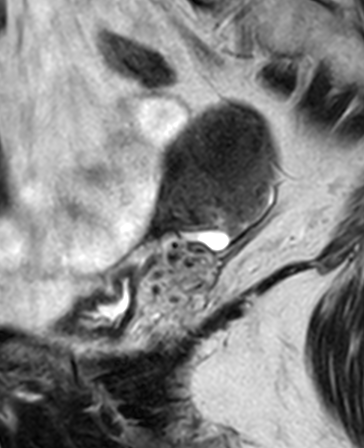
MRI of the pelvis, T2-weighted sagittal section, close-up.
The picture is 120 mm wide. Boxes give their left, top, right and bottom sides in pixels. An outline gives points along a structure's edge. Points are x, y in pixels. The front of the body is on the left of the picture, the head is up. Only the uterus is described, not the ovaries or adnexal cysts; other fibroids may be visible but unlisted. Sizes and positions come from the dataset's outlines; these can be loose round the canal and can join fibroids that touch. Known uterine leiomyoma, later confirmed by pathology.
The slice passes through the lateral part of the uterus. An intramural fibroid measures 25 x 23 mm. On T2 it is hypointense relative to the myometrium.
Uterus: outline (220, 95) (255, 109) (273, 133) (279, 161) (268, 205) (232, 237) (174, 229) (139, 244) (157, 202) (158, 154).
The fibroid occupies outline (223, 104) (255, 116) (259, 122) (261, 139) (246, 164) (222, 178) (198, 163) (189, 143) (189, 133) (202, 116).